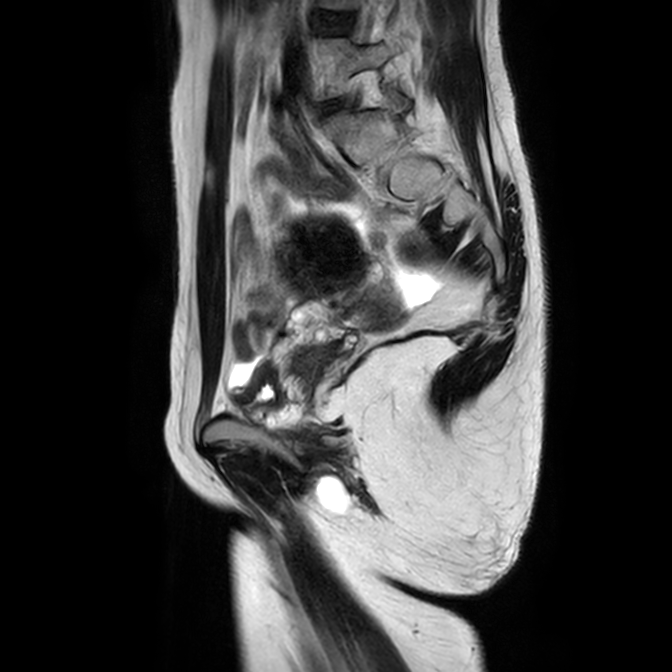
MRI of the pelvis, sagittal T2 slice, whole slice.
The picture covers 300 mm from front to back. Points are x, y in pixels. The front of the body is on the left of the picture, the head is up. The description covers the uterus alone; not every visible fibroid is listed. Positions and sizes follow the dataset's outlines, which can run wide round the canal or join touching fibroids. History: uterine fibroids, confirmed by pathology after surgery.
This image runs through the lateral part of the uterus, away from the endometrium. A subserosal fibroid measures 4.1 x 3.9 cm. It is hypointense to the myometrium on T2.